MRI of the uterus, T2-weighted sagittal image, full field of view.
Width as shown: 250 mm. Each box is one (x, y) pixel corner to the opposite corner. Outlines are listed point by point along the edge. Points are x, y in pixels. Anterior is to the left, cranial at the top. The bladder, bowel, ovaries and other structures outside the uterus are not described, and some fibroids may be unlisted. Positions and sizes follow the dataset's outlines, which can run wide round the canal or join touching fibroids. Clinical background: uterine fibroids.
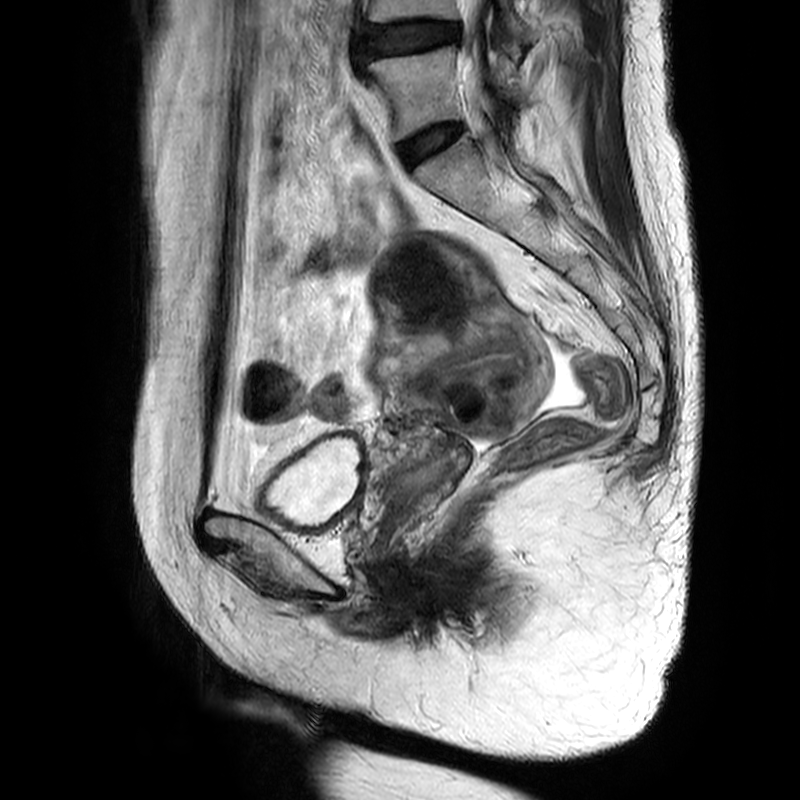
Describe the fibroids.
This slice shows at least three fibroids. Fibroid 1 at (416, 287): 3.2 x 2.9 cm, intramural/subserosal, in the anterior uterine body, T2 hypointense to the myometrium. Fibroid 2 at (468, 400): 1.5 x 1.3 cm, intramural, in the posterior body, T2 hypointense to the myometrium. Fibroid 3 at (507, 380): 1.0 x 0.5 cm, in the posterior body just below the fundus. Fibroid 1 bulges the serosal contour. The distance from fibroid 1 to the endometrium is 13 mm. Fibroid 1 is larger on neighboring slices.
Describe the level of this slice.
This image runs through the endometrial canal.
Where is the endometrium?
Outline 507,354 508,356 504,358 485,359 473,364 445,370 484,357.